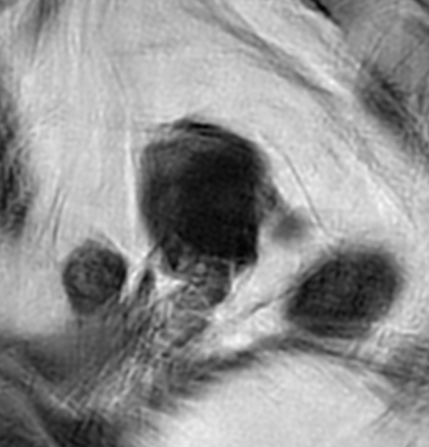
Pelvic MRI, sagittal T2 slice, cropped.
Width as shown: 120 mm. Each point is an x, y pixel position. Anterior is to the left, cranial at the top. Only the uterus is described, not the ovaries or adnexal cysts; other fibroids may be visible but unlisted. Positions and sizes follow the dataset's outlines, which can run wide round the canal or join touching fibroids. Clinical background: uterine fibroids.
The plane lies through the lateral part of the uterus. A 35 x 27 mm intramural leiomyoma is seen. On T2 it is hypointense relative to the myometrium.